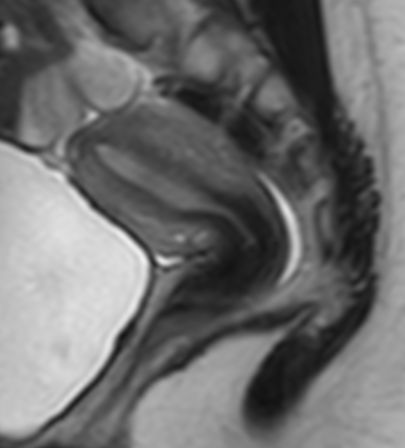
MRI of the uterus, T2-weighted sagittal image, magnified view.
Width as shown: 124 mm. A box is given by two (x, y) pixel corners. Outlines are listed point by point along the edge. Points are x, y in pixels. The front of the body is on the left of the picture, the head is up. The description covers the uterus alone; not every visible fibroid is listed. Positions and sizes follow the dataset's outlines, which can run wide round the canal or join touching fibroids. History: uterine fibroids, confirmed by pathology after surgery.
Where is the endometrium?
Outline (97, 144) (107, 144) (117, 154) (171, 176) (215, 203) (223, 203) (237, 215) (252, 240) (247, 245) (245, 235) (228, 215) (178, 208) (107, 166) (97, 151).
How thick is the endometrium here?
Endometrial thickness is about 6 mm here.
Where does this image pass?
Level: through the body of the uterus and its endometrium.